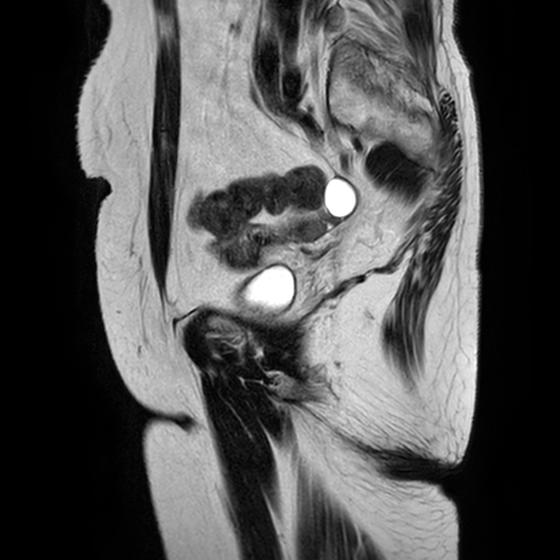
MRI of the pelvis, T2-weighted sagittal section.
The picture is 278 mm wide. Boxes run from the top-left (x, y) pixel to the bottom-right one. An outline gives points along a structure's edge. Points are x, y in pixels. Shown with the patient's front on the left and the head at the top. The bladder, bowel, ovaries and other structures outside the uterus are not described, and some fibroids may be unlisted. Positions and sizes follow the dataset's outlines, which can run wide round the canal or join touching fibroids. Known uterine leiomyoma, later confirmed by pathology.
The plane lies through the lateral part of the uterus.
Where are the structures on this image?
The uterus with any fibroids is seen at box (209, 223) to (279, 266).